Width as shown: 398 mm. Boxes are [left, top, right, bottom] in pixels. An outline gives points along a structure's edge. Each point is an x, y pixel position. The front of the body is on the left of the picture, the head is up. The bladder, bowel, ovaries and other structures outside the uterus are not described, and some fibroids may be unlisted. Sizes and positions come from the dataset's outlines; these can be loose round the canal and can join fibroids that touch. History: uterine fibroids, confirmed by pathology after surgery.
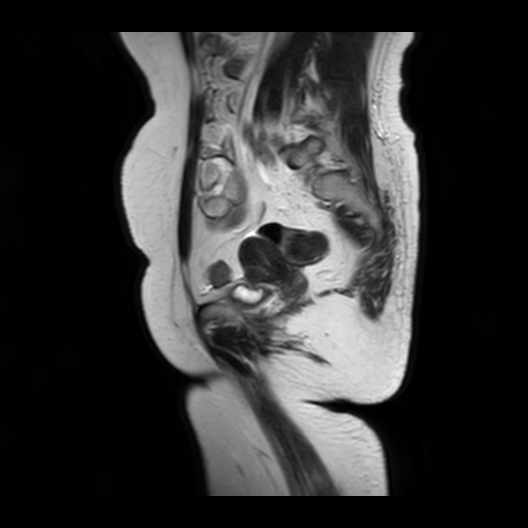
MRI of the uterus, sagittal T2 slice, whole slice.
Level: through the uterine canal. There is a 12 x 10 mm leiomyoma. This slice cuts it off-center. It is about isointense to the myometrium on T2.
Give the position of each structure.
The whole uterus is seen at box [239, 237, 291, 283].
Uterine canal: outline 260,251 264,255 265,258 270,263 270,264 274,268 275,268 276,269 275,268 274,268 272,266 271,266 269,264 266,263 266,262 264,259 264,257.
Leiomyoma: box [245, 268, 259, 280].